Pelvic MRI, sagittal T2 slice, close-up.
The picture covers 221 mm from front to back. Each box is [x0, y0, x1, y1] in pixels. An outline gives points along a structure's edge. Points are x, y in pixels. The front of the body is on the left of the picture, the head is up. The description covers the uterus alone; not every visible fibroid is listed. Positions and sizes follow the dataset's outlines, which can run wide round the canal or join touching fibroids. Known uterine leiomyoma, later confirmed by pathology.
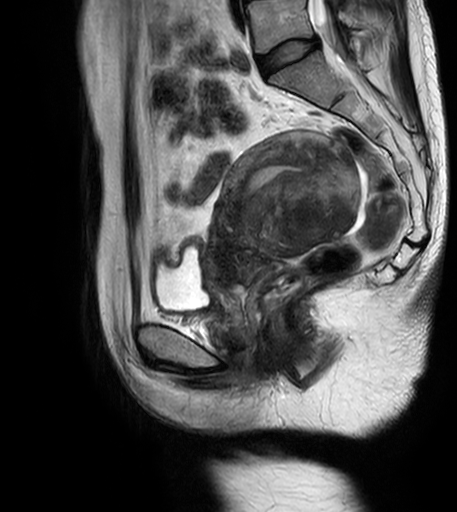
This image runs through the body of the uterus and its endometrium. This slice shows at least two fibroids. Fibroid 1: 4.2 x 2.7 cm, intramural/subserosal, in the posterior body, T2 hypointense to the myometrium. Fibroid 2: 1.0 x 0.6 cm, intramural/subserosal, in the fundus. Fibroid 1 bulges the serosal contour. The endometrium is about 6 mm thick on this image.
[{"name": "uterus with any fibroids", "at": "outline 291,130 323,133 346,146 359,177 357,213 336,239 265,262 246,286 235,282 221,287 206,275 203,255 214,203 228,170 251,146"}, {"name": "endometrium", "at": "outline 284,164 300,167 302,169 284,169 280,171 264,182 240,204 247,181 256,171 267,166"}, {"name": "fibroid 1", "at": "outline 306,193 322,200 325,214 329,212 329,196 349,199 354,219 336,239 323,241 297,255 283,255 277,239 282,222 296,201"}, {"name": "fibroid 2", "at": "box [339, 148, 352, 166]"}]